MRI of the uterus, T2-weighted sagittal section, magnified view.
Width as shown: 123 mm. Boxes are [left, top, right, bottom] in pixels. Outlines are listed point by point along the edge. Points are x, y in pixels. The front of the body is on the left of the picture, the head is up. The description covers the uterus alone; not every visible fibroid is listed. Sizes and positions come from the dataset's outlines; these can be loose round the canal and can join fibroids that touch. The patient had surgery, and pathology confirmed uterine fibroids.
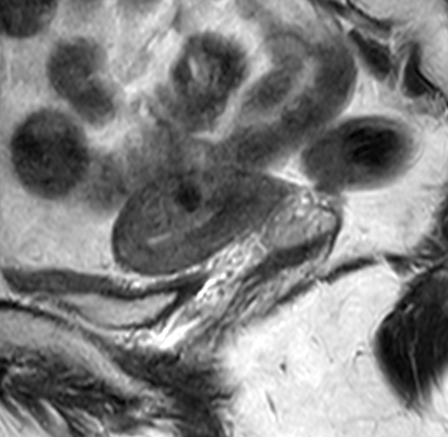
The slice passes through the myometrium, at the margin of the endometrial canal. There is an 8 x 8 mm intramural myoma at (188, 195).